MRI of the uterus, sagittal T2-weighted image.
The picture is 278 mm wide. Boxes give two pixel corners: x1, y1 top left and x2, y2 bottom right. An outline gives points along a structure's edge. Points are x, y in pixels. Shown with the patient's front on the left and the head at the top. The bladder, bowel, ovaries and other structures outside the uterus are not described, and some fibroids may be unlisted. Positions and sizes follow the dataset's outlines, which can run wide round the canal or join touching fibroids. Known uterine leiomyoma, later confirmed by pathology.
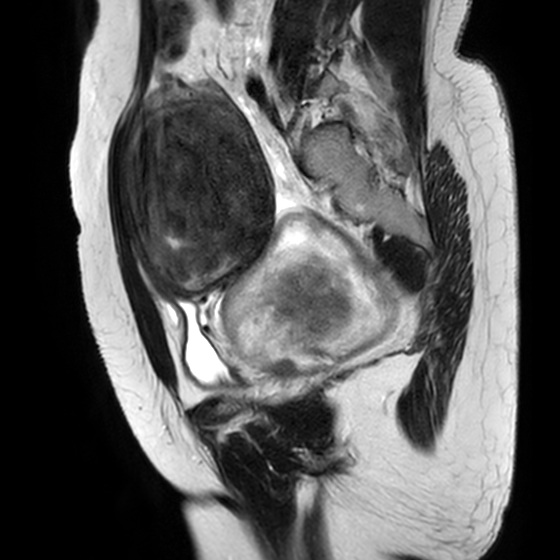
This image runs through the lateral part of the uterus. There is a 9.4 x 7.8 cm intramural/subserosal myoma. It bulges the serosal contour. It is hypointense to the myometrium on T2.
[{"name": "whole uterus", "at": "outline 176,81 227,96 250,126 274,183 275,219 266,241 232,277 198,296 176,294 150,275 138,254 125,205 129,131 144,100"}, {"name": "myoma", "at": "outline 198,103 224,105 242,120 272,195 275,219 268,238 254,253 208,286 192,290 156,270 148,257 136,232 125,152 142,118 165,107"}]